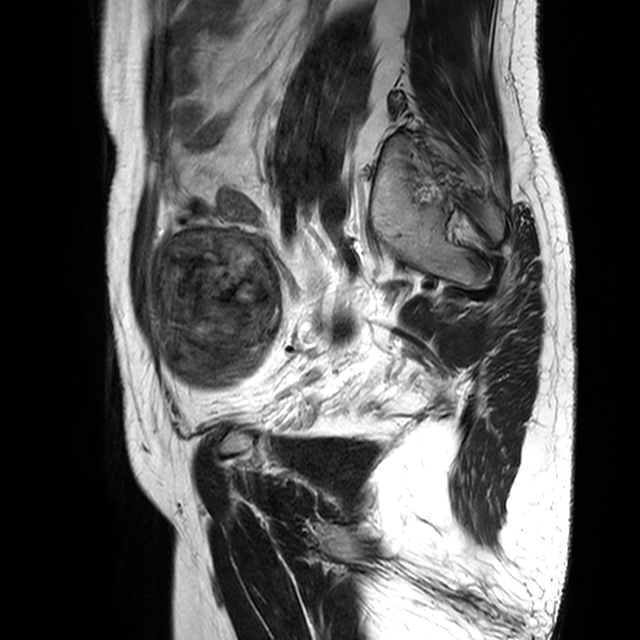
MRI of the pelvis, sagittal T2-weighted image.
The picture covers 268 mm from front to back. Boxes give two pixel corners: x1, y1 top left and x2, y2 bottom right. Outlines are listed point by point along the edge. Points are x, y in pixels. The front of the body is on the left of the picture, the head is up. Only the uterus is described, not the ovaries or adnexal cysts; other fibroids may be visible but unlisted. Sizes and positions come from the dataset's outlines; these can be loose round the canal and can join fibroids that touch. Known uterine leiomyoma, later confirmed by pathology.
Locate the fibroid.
Box x1=152 y1=236 x2=275 y2=372.
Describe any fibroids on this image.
A 63 x 56 mm intramural/subserosal fibroid is seen. It lies mostly within the myometrium and has a subserosal part.
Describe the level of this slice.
The slice passes through the lateral part of the uterus.